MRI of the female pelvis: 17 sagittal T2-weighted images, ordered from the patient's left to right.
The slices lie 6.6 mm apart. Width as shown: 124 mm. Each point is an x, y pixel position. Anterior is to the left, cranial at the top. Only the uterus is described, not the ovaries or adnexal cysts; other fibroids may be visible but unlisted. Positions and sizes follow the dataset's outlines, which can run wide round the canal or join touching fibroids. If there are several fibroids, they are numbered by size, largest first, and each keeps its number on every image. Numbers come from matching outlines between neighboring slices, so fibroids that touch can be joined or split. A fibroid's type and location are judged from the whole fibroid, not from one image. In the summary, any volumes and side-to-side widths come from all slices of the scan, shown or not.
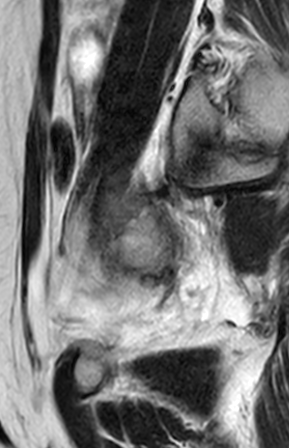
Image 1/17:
The slice passes through the left lateral part of the uterus. One myoma is recorded on this image. Myoma 1 at (143, 245): 2.9 x 2.8 cm, intermediate T2 signal.
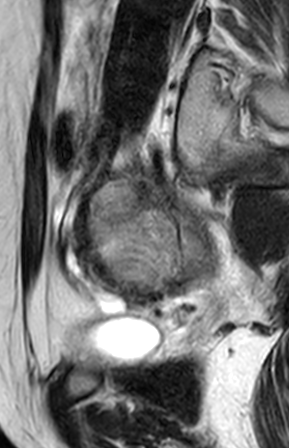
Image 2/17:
Level: through the left lateral part of the uterus, away from the endometrium. At least one myoma is seen. Myoma 1 at (146, 249): 5.7 x 4.2 cm, intermediate T2 signal.
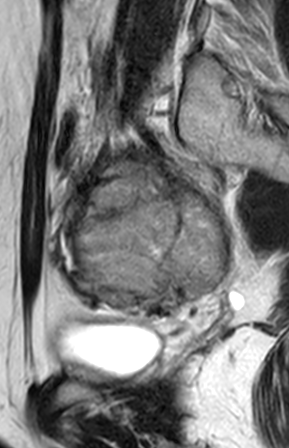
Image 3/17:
The plane lies through the left lateral part of the uterus, away from the endometrium. One myoma is recorded on this image. Myoma 1 at (145, 244): 7.0 x 6.3 cm, intermediate T2 signal.
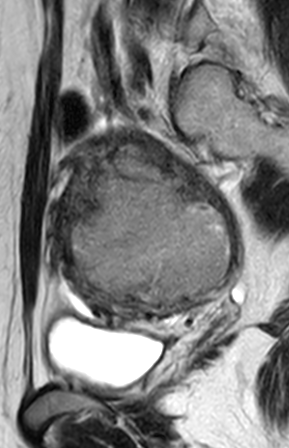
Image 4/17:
This image runs through the left lateral part of the uterus. One myoma is recorded on this image. Myoma 1 at (132, 241): 8.2 x 6.3 cm, intermediate T2 signal.
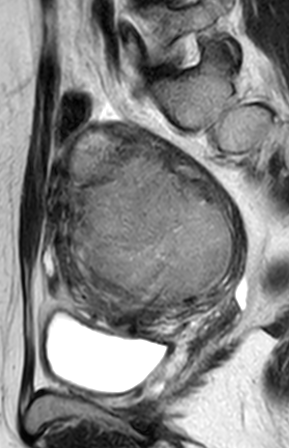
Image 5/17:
This image runs through the left lateral part of the uterus. At least one myoma is seen. Myoma 1 at (140, 234): 8.8 x 7.0 cm, intermediate T2 signal.
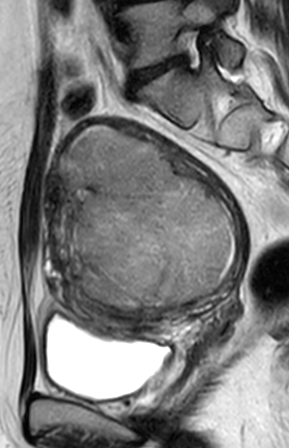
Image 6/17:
Level: through the left lateral part of the uterus, away from the endometrium. At least one myoma is seen. Myoma 1 at (152, 239): 9.0 x 7.3 cm, intermediate T2 signal.
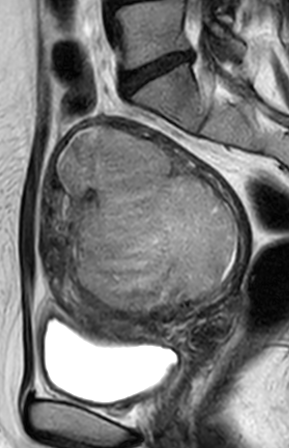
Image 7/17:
This image runs through the left lateral part of the uterus. One myoma is recorded on this image. Myoma 1 at (160, 236): 9.3 x 7.0 cm, intermediate T2 signal.
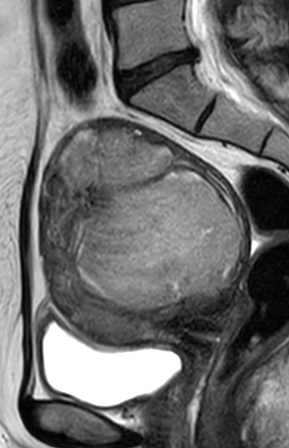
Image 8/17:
Level: through the cervix and its canal but beside the endometrium. One myoma is recorded on this image. Myoma 1 at (159, 234): 9.4 x 7.2 cm, intermediate T2 signal.
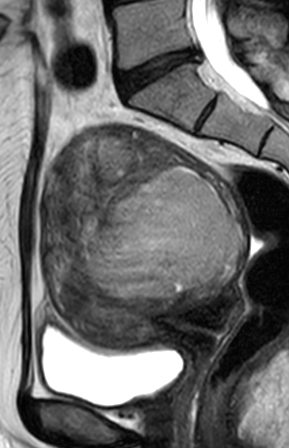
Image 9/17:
The slice passes through the endocervical canal, with the endometrium out of plane. One myoma is recorded on this image. Myoma 1 at (173, 237): 8.8 x 6.8 cm, intermediate T2 signal.
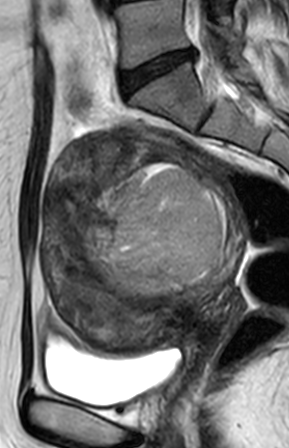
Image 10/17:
The slice passes through the edge of the endometrial canal. This slice shows at least three myomas. Myoma 1 at (161, 228): 6.5 x 5.7 cm, intermediate T2 signal. Myoma 7 at (72, 273): 7 x 6 mm, intramural. Myoma 8 at (82, 308): 7 x 5 mm, intramural.
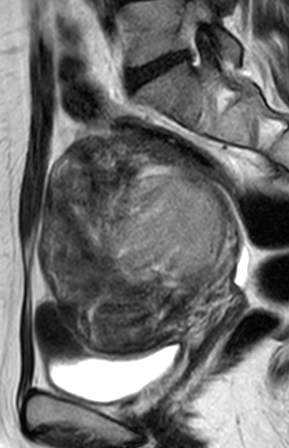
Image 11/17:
This image runs through the body of the uterus and its endometrium. This slice shows at least three myomas. Myoma 1 at (168, 230): 5.4 x 5.0 cm, intermediate T2 signal. Myoma 3 at (116, 328): 2.8 x 2.4 cm, intramural, T2 isointense to the myometrium. Myoma 5 at (62, 330): 2.7 x 2.6 cm, subserosal, T2 hypointense to the myometrium.
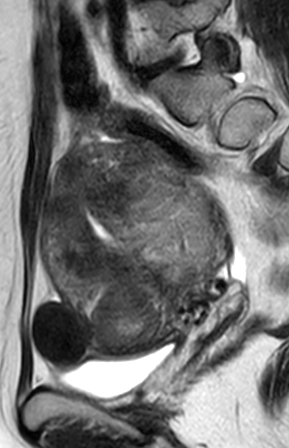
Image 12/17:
The plane lies through the body of the uterus and its endometrium. At least three myomas are seen. Myoma 1 at (176, 226): 5.9 x 4.5 cm, intermediate T2 signal. Myoma 3 at (128, 319): 3.2 x 3.1 cm, intramural, T2 isointense to the myometrium. Myoma 5 at (61, 334): 3.0 x 2.5 cm, subserosal, T2 hypointense to the myometrium.
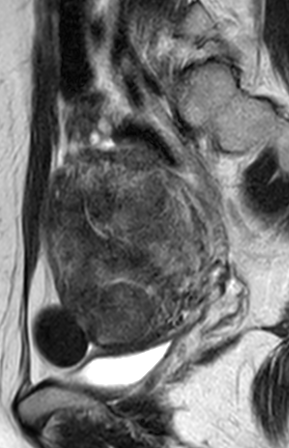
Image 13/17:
Level: through the endometrial canal. At least three myomas are seen. Myoma 3 at (120, 312): 3.0 x 2.9 cm, intramural, T2 isointense to the myometrium. Myoma 5 at (60, 333): 2.8 x 2.4 cm, subserosal, T2 hypointense to the myometrium. Myoma 6 at (101, 206): 1.2 x 0.9 cm, submucosal, T2 hypointense to the myometrium.
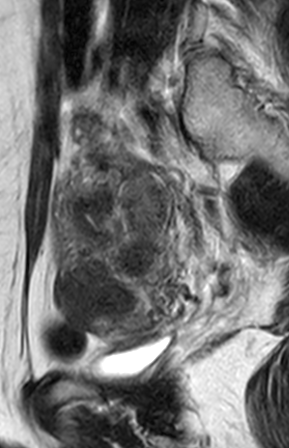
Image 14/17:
Level: through the myometrium, at the margin of the endometrial canal. At least three myomas are seen. Myoma 2 at (92, 288): 4.8 x 3.6 cm, T2 hypointense to the myometrium. Myoma 4 at (144, 203): 4.5 x 2.1 cm, intramural, reaching the serosa, T2 hypointense to the myometrium. Myoma 6 at (105, 201): 10 x 7 mm.
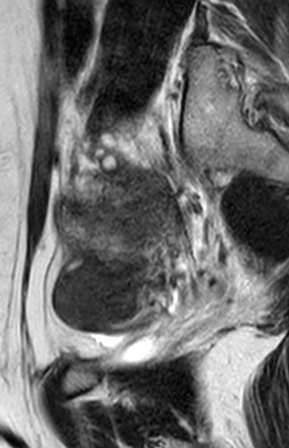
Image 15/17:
The slice passes through the right lateral part of the uterus, away from the endometrium. One myoma is recorded on this image. Myoma 2 at (93, 290): 4.6 x 3.6 cm, intramural/subserosal, T2 hypointense to the myometrium.
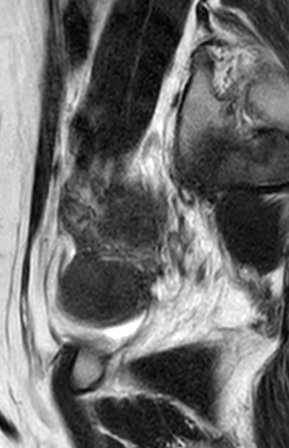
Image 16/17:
The slice passes through the right lateral part of the uterus, away from the endometrium. One myoma is recorded on this image. Myoma 2 at (96, 291): 4.2 x 2.9 cm, intramural/subserosal, T2 hypointense to the myometrium.
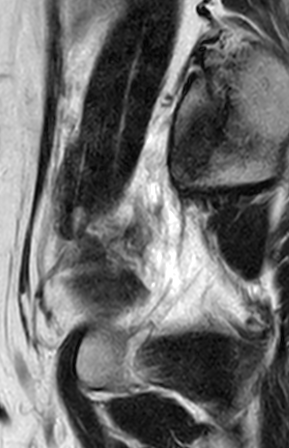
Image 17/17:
This image runs through fibroid tissue at the edge of the uterus. At least one myoma is seen. Myoma 2 at (104, 292): 3.4 x 1.9 cm, intramural/subserosal. This slice cuts myoma 2 off-center.
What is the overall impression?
At least eight myomas are recorded. Myoma 1, the largest (image 8): 9.4 x 7.2 x 7.9 cm, intermediate T2 signal. Myoma 2 (image 15): 4.6 x 3.6 x 2.6 cm, intramural/subserosal, T2 hypointense to the myometrium. Myoma 3 (image 12): 3.2 x 3.1 cm, intramural, T2 isointense to the myometrium. Total myoma volume is about 293 mL.